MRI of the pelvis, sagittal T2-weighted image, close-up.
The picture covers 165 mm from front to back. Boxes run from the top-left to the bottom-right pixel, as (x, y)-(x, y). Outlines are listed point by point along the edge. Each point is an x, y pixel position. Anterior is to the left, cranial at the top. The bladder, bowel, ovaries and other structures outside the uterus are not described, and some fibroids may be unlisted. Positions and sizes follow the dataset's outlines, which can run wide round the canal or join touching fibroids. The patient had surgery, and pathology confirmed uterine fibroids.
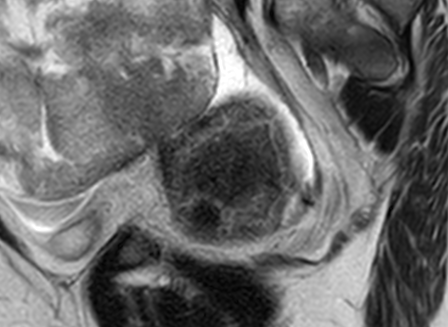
The slice passes through the lateral part of the uterus, away from the endometrium. A 1.2 x 1.1 cm myoma is seen. On T2 it is hypointense relative to the myometrium.
Whole uterus: box (156, 95)-(305, 243).
Myoma: box (187, 201)-(219, 229).